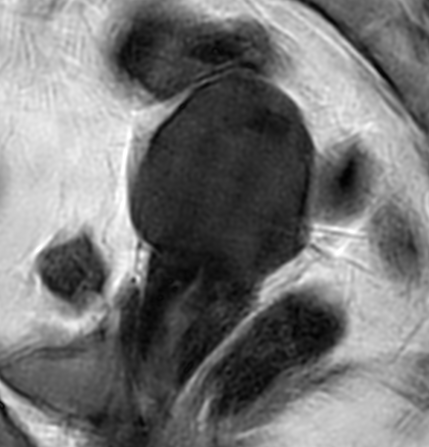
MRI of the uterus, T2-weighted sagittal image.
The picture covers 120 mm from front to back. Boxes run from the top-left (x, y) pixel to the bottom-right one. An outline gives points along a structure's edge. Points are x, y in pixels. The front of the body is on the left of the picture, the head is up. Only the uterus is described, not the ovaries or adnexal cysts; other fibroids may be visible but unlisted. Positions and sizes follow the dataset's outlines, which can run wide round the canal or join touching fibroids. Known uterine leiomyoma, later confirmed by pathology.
Level: through the cervix and its canal but beside the endometrium. A 1.2 x 0.9 cm intramural fibroid is seen at (264, 122). On T2 it is hypointense relative to the myometrium.